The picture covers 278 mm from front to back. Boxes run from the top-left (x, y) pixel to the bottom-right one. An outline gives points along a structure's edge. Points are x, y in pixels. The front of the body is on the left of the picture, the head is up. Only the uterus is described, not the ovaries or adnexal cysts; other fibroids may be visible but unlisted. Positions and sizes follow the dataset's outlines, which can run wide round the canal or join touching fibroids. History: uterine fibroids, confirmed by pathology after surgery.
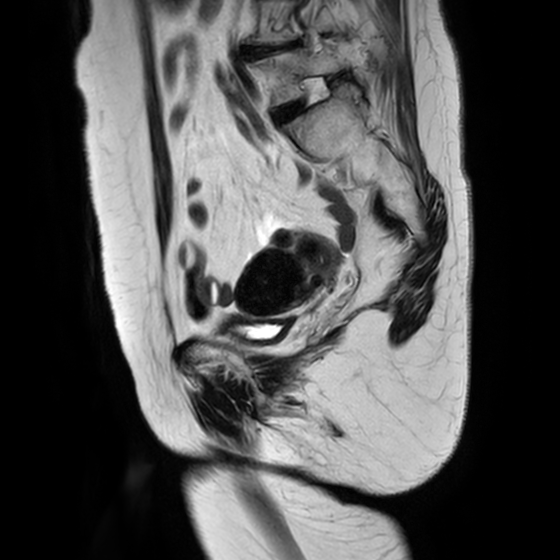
Pelvic MRI, T2-weighted sagittal image, full field of view.
The plane lies through the myometrium, at the margin of the endometrial canal. This slice shows at least two fibroids. Fibroid 1: 53 x 34 mm, T2 hypointense to the myometrium. Fibroid 2: 13 x 11 mm, intramural/subserosal.
On this image:
- Uterus with any fibroids: box (235, 228) to (344, 316)
- Endometrium: box (320, 255) to (322, 263)
- Fibroid 1: box (235, 235) to (324, 316)
- Fibroid 2: box (270, 228) to (294, 247)